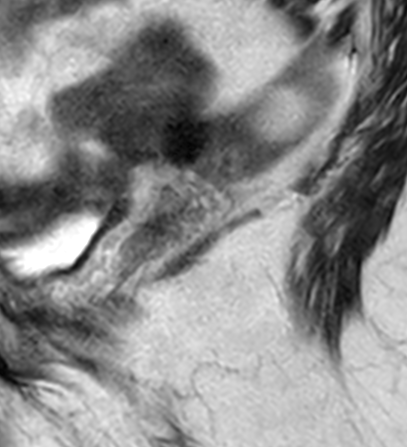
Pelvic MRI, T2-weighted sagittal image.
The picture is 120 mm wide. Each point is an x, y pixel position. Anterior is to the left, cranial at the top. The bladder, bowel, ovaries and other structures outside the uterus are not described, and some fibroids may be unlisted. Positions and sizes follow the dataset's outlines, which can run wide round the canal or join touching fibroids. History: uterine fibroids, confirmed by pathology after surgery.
The slice passes through a fibroid, away from the endometrium. A leiomyoma at (182, 141) measures 1.7 x 1.6 cm. It is T2 hypointense to the myometrium.